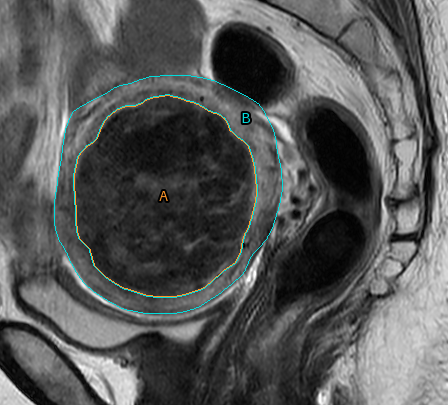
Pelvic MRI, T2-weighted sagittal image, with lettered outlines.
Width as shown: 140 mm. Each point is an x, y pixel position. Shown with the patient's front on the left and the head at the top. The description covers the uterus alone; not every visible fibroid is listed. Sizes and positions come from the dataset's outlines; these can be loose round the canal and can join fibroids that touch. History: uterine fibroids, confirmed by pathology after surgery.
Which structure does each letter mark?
A: fibroid
B: myometrium
This image runs through the lateral part of the uterus. A 63 x 58 mm fibroid is seen. It is hypointense to the myometrium on T2.